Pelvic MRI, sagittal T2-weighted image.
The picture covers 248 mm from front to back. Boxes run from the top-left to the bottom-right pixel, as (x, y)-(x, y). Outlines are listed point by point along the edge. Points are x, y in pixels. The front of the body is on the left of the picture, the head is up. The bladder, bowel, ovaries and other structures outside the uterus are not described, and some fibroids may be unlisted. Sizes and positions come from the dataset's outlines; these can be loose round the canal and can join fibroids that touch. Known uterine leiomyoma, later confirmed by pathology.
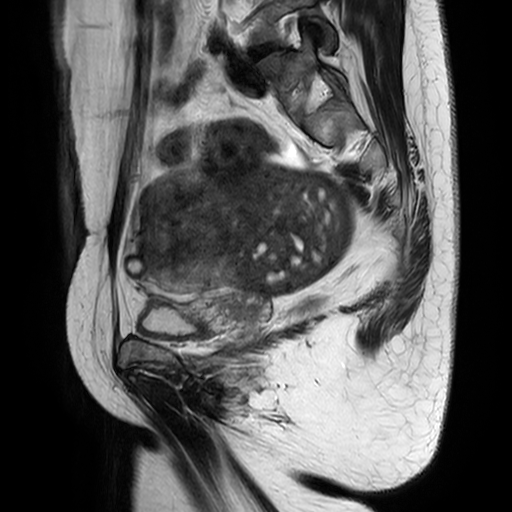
The plane lies through the lateral part of the uterus, away from the endometrium. Two myomas are recorded on this image. Myoma 1: 7.2 x 5.0 cm, heterogeneous T2 signal. Myoma 2: 2.8 x 2.0 cm.
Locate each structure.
The whole uterus occupies outline (221, 138) (247, 139) (272, 165) (326, 181) (351, 203) (354, 229) (345, 249) (310, 283) (278, 294) (233, 285) (176, 294) (149, 274) (139, 247) (143, 189).
Myoma 1 is seen at outline (302, 182) (334, 186) (351, 203) (354, 229) (340, 256) (323, 274) (295, 291) (259, 293) (227, 282) (224, 270) (238, 209) (277, 187).
Myoma 2 lies at outline (221, 138) (247, 139) (259, 155) (258, 164) (247, 172) (231, 178) (211, 175) (204, 167) (204, 153) (211, 142).